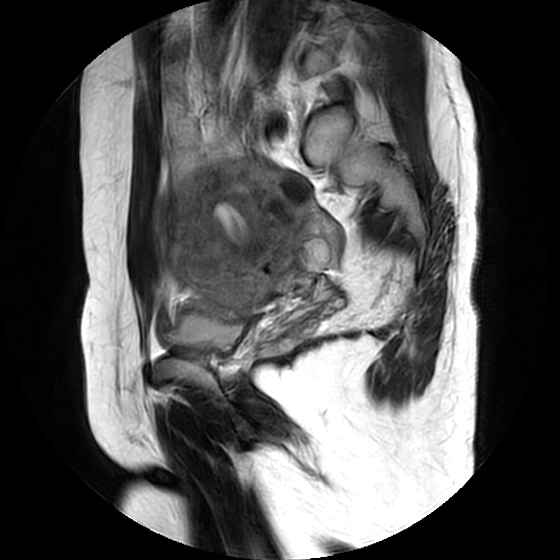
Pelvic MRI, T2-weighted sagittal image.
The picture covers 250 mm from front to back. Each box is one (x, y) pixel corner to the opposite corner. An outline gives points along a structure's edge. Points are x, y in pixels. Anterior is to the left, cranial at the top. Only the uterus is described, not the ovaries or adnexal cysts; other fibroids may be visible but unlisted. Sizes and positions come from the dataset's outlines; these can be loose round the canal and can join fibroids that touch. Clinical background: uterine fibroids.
This image runs through the body of the uterus and its endometrium. At least three leiomyomas are seen. Leiomyoma 1 at (295, 187): 18 x 14 mm, intramural/subserosal, in the posterior uterine body, T2 hypointense to the myometrium. Leiomyoma 2 at (277, 207): 14 x 9 mm, intramural, in the posterior uterine body, T2 hypointense to the myometrium. Leiomyoma 3 at (213, 183): 8 x 6 mm, intramural. Leiomyoma 1 bulges the serosal contour.